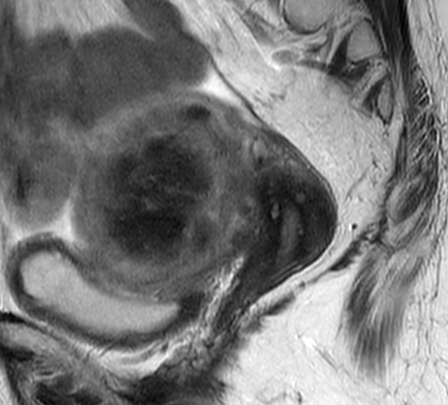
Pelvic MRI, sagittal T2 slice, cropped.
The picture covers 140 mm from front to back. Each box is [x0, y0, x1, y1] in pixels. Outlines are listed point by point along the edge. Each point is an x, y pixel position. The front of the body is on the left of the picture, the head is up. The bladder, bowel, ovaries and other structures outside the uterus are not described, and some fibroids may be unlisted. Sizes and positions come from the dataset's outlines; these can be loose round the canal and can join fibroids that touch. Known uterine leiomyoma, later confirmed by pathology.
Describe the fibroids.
Two myomas are recorded on this image. Myoma 1 at (156, 199): 41 x 39 mm, T2 hypointense to the myometrium. Myoma 2 at (196, 111): 10 x 6 mm. This slice cuts myoma 1 off-center.
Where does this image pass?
The plane lies through the uterine canal.
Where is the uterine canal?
Box [275, 201, 299, 270].
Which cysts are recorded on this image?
At least two nabothian cysts are seen, the largest 5 mm.